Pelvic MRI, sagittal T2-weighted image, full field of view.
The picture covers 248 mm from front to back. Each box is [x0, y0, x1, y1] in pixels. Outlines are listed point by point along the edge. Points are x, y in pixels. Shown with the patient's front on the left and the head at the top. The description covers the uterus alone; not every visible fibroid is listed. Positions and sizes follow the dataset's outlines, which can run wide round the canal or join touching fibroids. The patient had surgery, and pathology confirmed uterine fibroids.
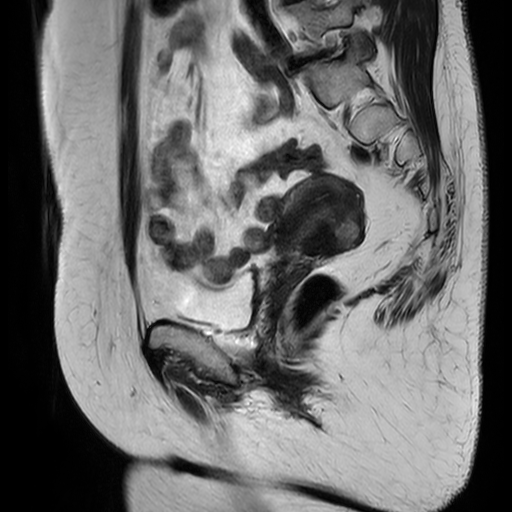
This image runs through the myometrium, at the margin of the endometrial canal. There is a 30 x 18 mm fibroid in the posterior body just above the isthmus at (324, 242). It has heterogeneous T2 signal.